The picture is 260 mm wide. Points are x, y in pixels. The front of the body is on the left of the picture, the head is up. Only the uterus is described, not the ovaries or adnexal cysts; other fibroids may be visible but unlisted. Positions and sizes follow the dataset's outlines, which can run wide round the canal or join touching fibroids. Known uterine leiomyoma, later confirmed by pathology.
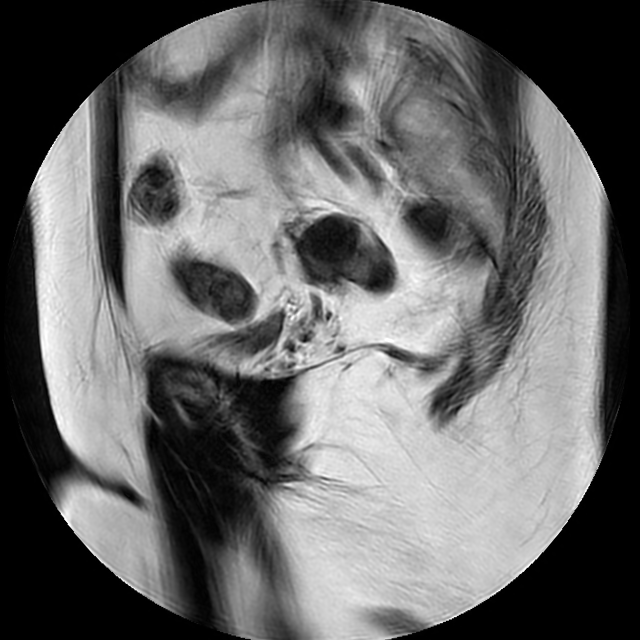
Pelvic MRI, sagittal T2-weighted image.
Level: through the lateral part of the uterus, away from the endometrium. There is a 2.0 x 1.8 cm fibroid. It is larger on neighboring slices. It is T2 hypointense to the myometrium.
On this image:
- Myometrium: (332, 275)
- Fibroid: (330, 238)